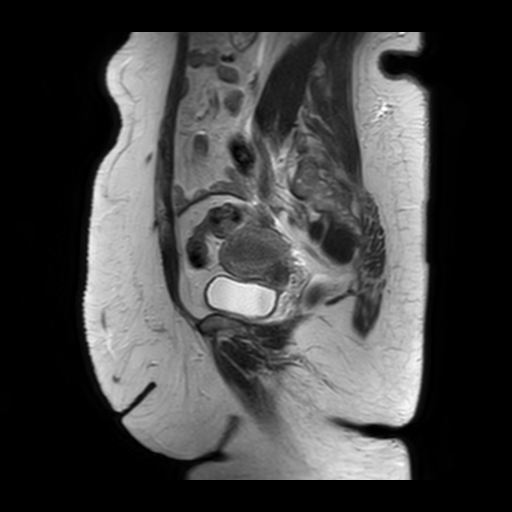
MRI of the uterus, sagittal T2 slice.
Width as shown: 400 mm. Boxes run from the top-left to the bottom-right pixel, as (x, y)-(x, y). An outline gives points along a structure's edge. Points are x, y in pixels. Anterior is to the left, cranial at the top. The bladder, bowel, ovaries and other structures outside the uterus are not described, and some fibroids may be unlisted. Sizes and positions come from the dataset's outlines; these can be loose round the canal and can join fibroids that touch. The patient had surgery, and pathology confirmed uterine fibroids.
The plane lies through the lateral part of the uterus. There is a 20 x 18 mm intramural/subserosal leiomyoma. It bulges the serosal contour. On T2 it is hypointense relative to the myometrium.
Uterus: outline (246, 226) (271, 229) (290, 246) (291, 263) (287, 283) (275, 285) (258, 276) (235, 275) (223, 267) (218, 259) (220, 246) (232, 233).
The leiomyoma occupies outline (279, 263) (287, 270) (287, 283) (284, 285) (275, 285) (268, 282) (266, 279) (265, 271).